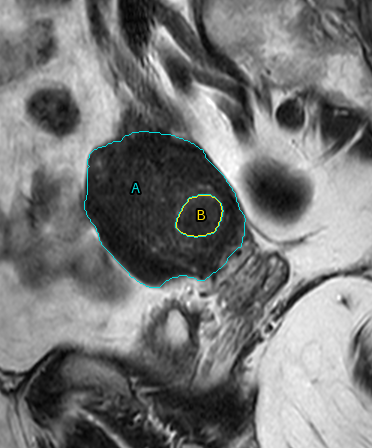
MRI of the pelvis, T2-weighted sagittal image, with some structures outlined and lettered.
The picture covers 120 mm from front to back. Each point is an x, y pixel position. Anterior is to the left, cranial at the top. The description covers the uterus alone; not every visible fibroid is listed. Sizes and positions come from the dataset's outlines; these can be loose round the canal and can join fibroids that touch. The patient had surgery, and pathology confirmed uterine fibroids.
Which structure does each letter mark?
A: myometrium
B: fibroid
This image runs through the lateral part of the uterus. An intramural fibroid at (201, 215) measures 1.6 x 1.4 cm. It is larger on neighboring slices. It is T2 isointense to the myometrium.